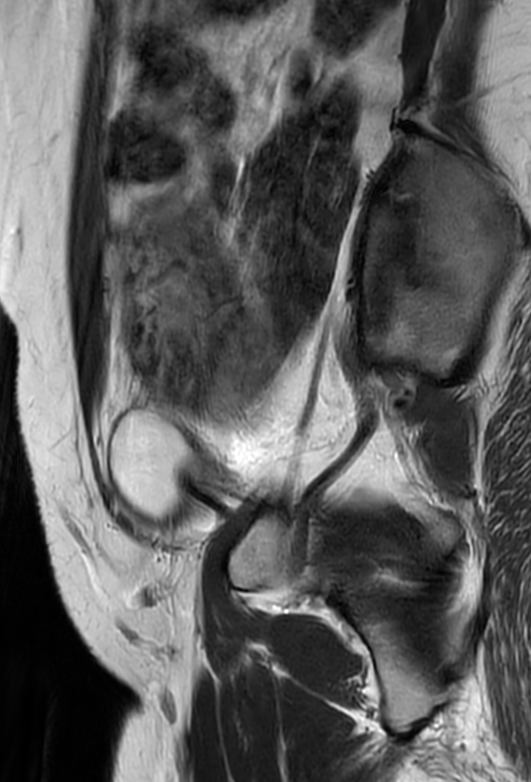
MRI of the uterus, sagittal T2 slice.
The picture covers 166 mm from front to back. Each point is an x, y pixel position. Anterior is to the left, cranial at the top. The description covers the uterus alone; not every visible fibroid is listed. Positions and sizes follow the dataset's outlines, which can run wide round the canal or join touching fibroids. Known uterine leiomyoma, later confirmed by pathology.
The plane lies through the lateral part of the uterus, away from the endometrium.
The myometrium lies at (197, 324).